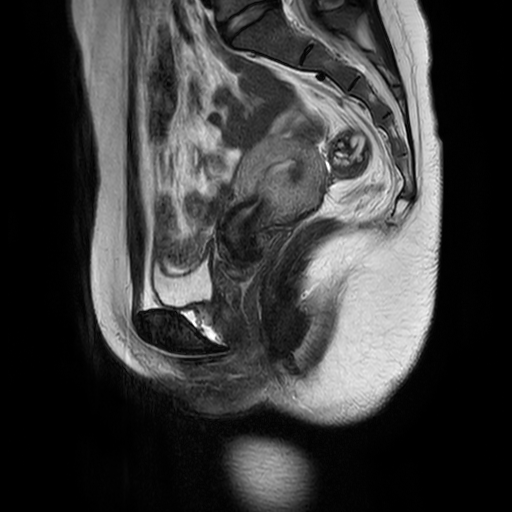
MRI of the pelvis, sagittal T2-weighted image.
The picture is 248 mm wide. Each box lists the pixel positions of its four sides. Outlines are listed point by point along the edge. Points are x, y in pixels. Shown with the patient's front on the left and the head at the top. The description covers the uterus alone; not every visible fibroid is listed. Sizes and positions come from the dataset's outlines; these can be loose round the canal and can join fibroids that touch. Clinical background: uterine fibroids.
Findings: Level: through the endocervical canal and the edge of the endometrial canal. A leiomyoma at the anterior fundus measures 18 x 16 mm. This slice cuts it off-center.
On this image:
- Whole uterus: box left=217, top=111, right=326, bottom=279
- Endocervical canal: outline (259, 197) (260, 198) (256, 205) (242, 221) (239, 228) (239, 238) (242, 250) (241, 257) (231, 240) (226, 235) (225, 229) (230, 220) (239, 211) (243, 208) (249, 209)
- Endometrium: outline (291, 161) (294, 161) (294, 162) (288, 164) (283, 168) (280, 168) (275, 172) (273, 171) (274, 168) (276, 166) (278, 166) (281, 164) (284, 164) (287, 162) (290, 162)
- Leiomyoma: box left=292, top=111, right=324, bottom=144
Impression: Uterine leiomyoma, 18 x 16 mm in this plane.